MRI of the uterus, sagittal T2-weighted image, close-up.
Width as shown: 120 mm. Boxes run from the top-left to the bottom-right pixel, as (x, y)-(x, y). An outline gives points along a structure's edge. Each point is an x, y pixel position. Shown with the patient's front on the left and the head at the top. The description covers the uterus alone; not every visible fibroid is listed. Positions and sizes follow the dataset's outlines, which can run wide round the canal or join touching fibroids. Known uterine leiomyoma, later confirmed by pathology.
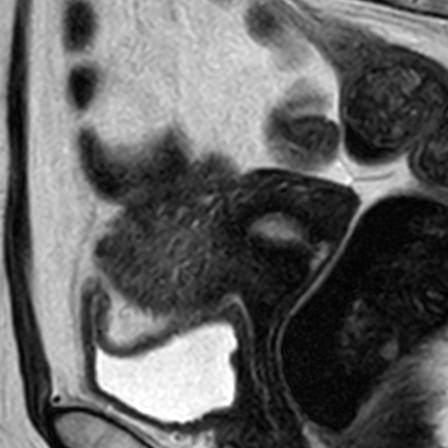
This image runs through the cervix and its canal but beside the endometrium.
[{"name": "uterus", "at": "outline (258, 167) (306, 173) (358, 193) (350, 213) (308, 252) (282, 300) (228, 293) (199, 310) (154, 313) (132, 306) (95, 269) (91, 249) (100, 232) (119, 206) (147, 187) (182, 176)"}, {"name": "endocervical canal", "at": "outline (269, 215) (276, 215) (297, 224) (315, 243) (315, 247) (308, 250) (297, 237) (276, 239) (249, 228)"}]